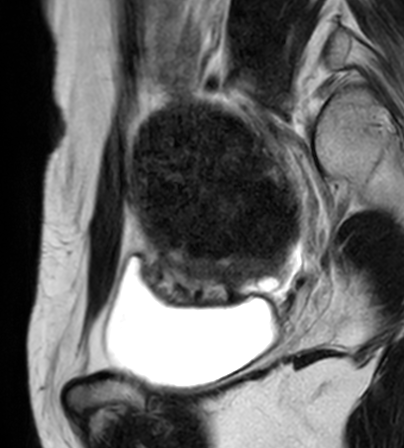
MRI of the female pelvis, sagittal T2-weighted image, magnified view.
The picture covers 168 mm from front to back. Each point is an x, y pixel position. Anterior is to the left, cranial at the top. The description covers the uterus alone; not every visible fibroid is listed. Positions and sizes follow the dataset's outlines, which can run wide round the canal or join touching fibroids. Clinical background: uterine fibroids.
Level: through the lateral part of the uterus, away from the endometrium. An intramural/subserosal leiomyoma measures 8.0 x 6.6 cm. On T2 it is hypointense relative to the myometrium.
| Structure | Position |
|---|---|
| myometrium | (220, 270) |
| leiomyoma | (203, 184) |